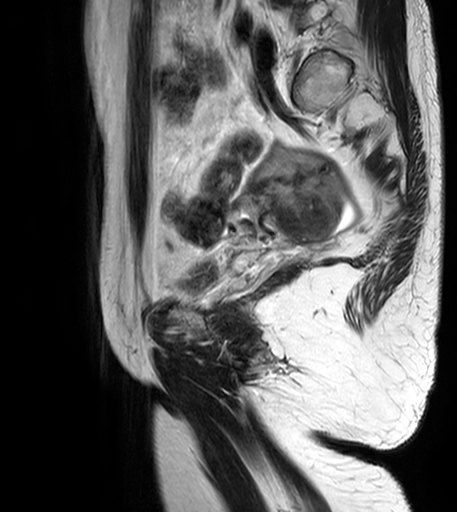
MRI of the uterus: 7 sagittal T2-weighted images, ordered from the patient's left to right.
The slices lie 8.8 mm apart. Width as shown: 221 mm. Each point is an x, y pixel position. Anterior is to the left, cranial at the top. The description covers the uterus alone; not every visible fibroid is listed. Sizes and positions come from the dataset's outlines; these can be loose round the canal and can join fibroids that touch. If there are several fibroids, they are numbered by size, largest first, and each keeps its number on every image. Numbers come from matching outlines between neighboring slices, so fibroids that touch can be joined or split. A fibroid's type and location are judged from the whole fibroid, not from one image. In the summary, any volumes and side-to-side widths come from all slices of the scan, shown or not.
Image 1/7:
The slice passes through the left lateral part of the uterus, away from the endometrium. At least one myoma is seen. Myoma 1 at (317, 219): 35 x 26 mm, in the posterior uterine body, T2 hypointense to the myometrium.
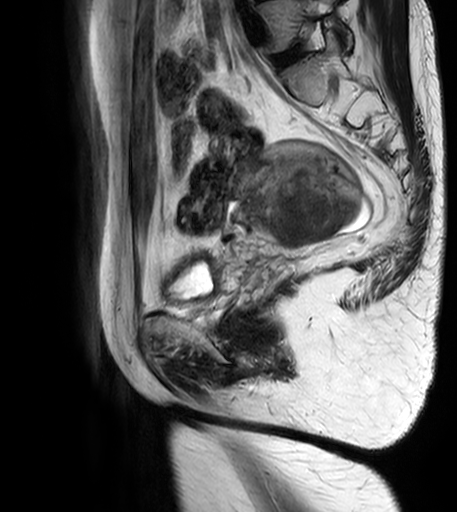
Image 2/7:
This image runs through the left lateral part of the uterus, away from the endometrium. At least one myoma is seen. Myoma 1 at (307, 216): 46 x 28 mm, intramural/subserosal, in the posterior uterine body, T2 hypointense to the myometrium.
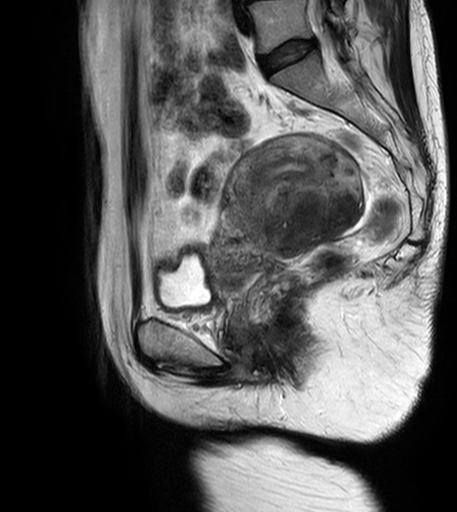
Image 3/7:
This image runs through the endometrial canal. At least three myomas are seen. Myoma 1 at (312, 218): 45 x 29 mm, intramural/subserosal, in the posterior body, T2 hypointense to the myometrium. Myoma 4 at (329, 160): 9 x 8 mm, intramural, in the fundus, T2 hypointense to the myometrium. Myoma 6 at (349, 171): 4 x 3 mm, intramural, in the fundus.
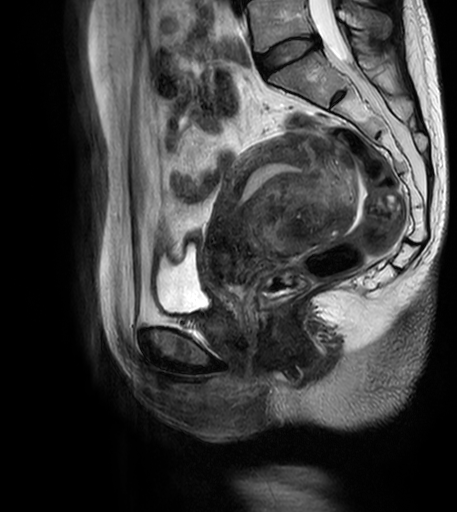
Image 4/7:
This image runs along the endocervical canal and up the endometrial canal. The uterus is 93 x 63 mm on this image, myomas included. Three myomas are recorded on this image. Myoma 1 at (305, 224): 39 x 19 mm, intramural/subserosal, in the posterior body, T2 hypointense to the myometrium. Myoma 3 at (324, 147): 14 x 13 mm, intramural, in the anterior fundus, T2 hypointense to the myometrium. Myoma 5 at (348, 161): 10 x 6 mm, intramural/subserosal, in the fundus.
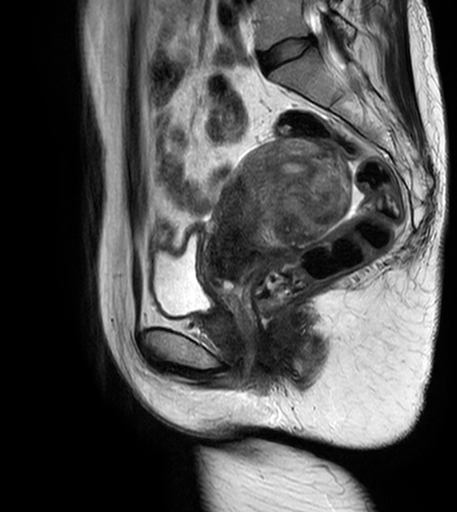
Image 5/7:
This image runs through the endometrial canal. This slice shows at least two myomas. Myoma 1 at (291, 229): 16 x 14 mm, in the posterior body, T2 hypointense to the myometrium. Myoma 2 at (322, 207): 17 x 16 mm, intramural, high in the posterior body, near the fundus, T2 isointense to the myometrium.
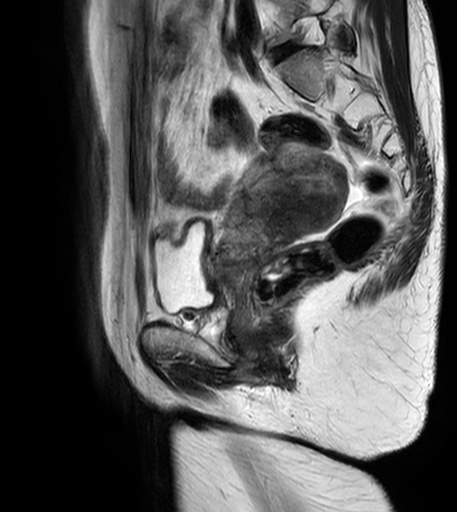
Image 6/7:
This image runs through the right lateral part of the uterus. At least one myoma is seen. Myoma 1 at (280, 230): 18 x 17 mm, in the posterior uterine body, T2 hypointense to the myometrium.
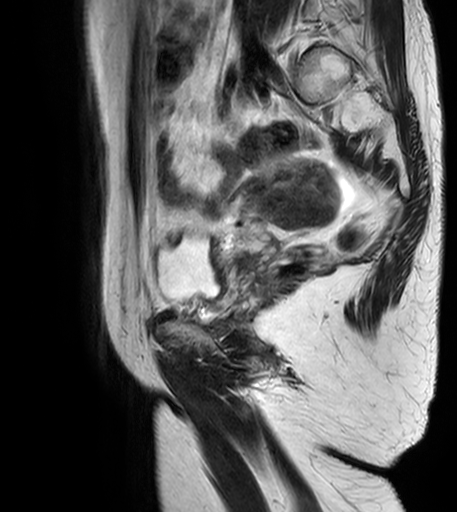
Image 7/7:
This image runs through the right lateral part of the uterus. One myoma is recorded on this image. Myoma 1 at (285, 218): 11 x 9 mm, in the posterior body.
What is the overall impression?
- The uterus is retroverted.
- Uterine size with any fibroids: about 93 x 63 x 66 mm, 170 mL.
- At least eight myomas are recorded.
- Myoma 1, the largest (image 2): 46 x 28 mm, intramural/subserosal, in the posterior uterine body, T2 hypointense to the myometrium.
- Myoma 2 (image 5): 17 x 16 mm, intramural, in the posterior body just below the fundus, T2 isointense to the myometrium.
- Myoma 3 (image 4): 14 x 13 mm, intramural, in the anterior fundus, T2 hypointense to the myometrium.
- The myomas together take up about 31 mL.
- The diagnosis of leiomyoma was confirmed by pathology.